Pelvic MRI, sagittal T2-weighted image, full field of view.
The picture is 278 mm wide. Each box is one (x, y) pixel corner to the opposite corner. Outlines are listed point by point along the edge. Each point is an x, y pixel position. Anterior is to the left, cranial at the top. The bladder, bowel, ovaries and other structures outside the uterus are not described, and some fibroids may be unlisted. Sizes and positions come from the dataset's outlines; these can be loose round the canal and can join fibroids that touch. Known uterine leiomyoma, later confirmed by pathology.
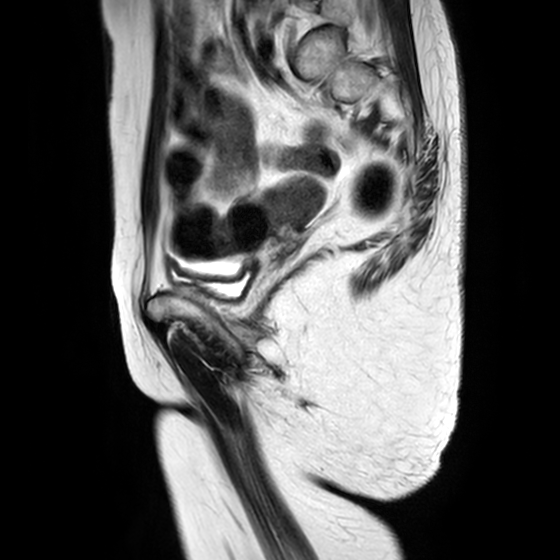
The slice passes through the lateral part of the uterus, away from the endometrium. An intramural/subserosal fibroid measures 7 x 6 mm. It bulges the serosal contour.
The uterus lies at outline 294,176 311,178 326,190 321,210 307,225 298,229 273,223 261,206 264,189 273,188.
The fibroid is seen at box (264, 188) to (275, 199).